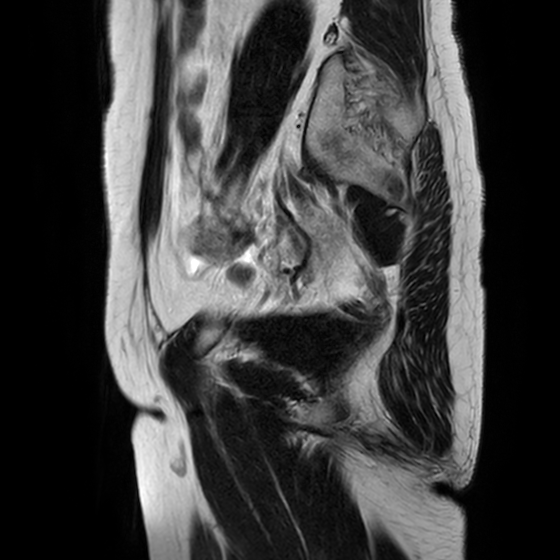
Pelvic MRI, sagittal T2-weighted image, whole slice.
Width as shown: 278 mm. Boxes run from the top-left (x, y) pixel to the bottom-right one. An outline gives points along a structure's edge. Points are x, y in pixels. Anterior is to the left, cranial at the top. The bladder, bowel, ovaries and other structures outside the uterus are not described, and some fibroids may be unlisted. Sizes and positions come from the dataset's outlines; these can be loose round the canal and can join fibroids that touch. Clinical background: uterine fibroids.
The slice passes through the lateral part of the uterus.
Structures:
- Uterus: outline 220,211 236,211 246,216 253,225 254,237 230,261 207,265 182,247 177,236 197,217